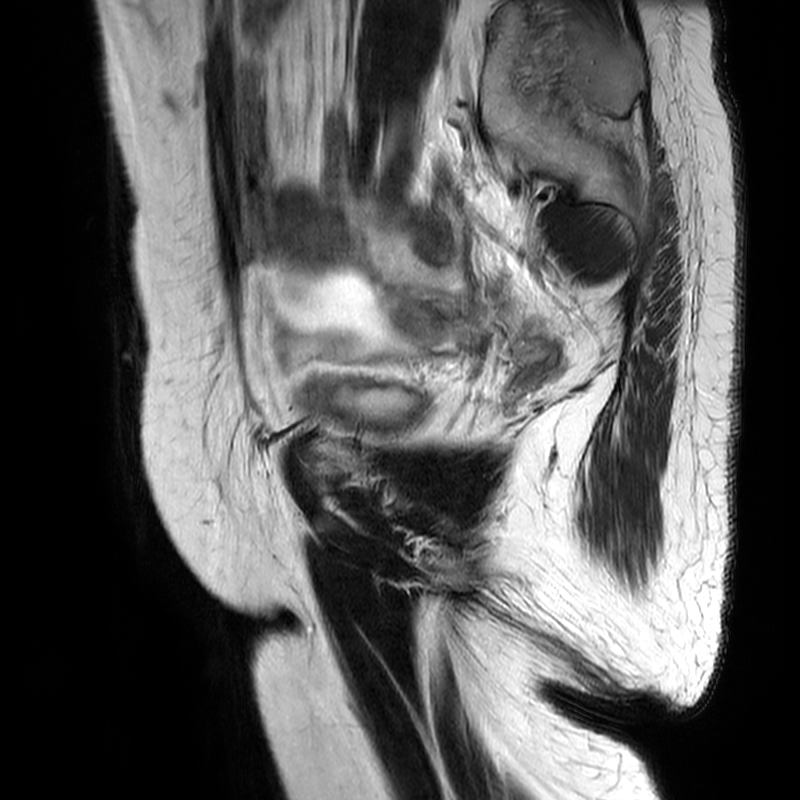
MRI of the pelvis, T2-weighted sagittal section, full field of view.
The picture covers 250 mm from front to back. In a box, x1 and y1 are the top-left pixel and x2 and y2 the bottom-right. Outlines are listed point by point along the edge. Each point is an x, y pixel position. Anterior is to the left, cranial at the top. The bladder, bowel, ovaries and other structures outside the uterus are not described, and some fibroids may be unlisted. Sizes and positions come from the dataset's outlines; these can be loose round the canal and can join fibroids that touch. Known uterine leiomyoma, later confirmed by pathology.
The slice passes through the lateral part of the uterus.
Whole uterus (part 1): outline 400,299 418,299 436,309 445,323 447,340 439,345 420,345 408,340 386,313 387,307.
The whole uterus (part 2) lies at outline 541,340 550,342 559,350 560,357 557,363 540,370 525,368 518,358 521,345.